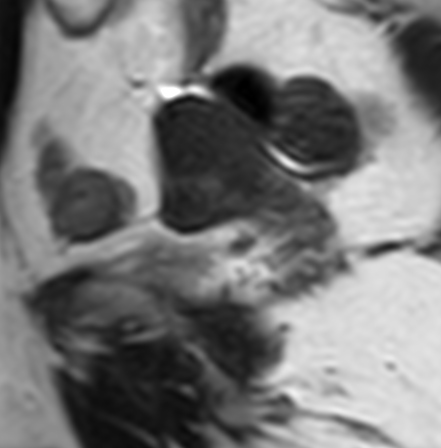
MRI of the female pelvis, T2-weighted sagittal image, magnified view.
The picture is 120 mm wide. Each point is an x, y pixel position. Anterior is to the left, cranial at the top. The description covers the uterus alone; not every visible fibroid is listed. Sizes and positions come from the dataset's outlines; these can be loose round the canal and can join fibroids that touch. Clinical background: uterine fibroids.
The slice passes through the lateral part of the uterus, away from the endometrium. There is a 1.3 x 1.1 cm leiomyoma. It is T2 isointense to the myometrium.
[{"name": "myometrium", "at": "(201, 145)"}, {"name": "leiomyoma", "at": "(181, 201)"}]